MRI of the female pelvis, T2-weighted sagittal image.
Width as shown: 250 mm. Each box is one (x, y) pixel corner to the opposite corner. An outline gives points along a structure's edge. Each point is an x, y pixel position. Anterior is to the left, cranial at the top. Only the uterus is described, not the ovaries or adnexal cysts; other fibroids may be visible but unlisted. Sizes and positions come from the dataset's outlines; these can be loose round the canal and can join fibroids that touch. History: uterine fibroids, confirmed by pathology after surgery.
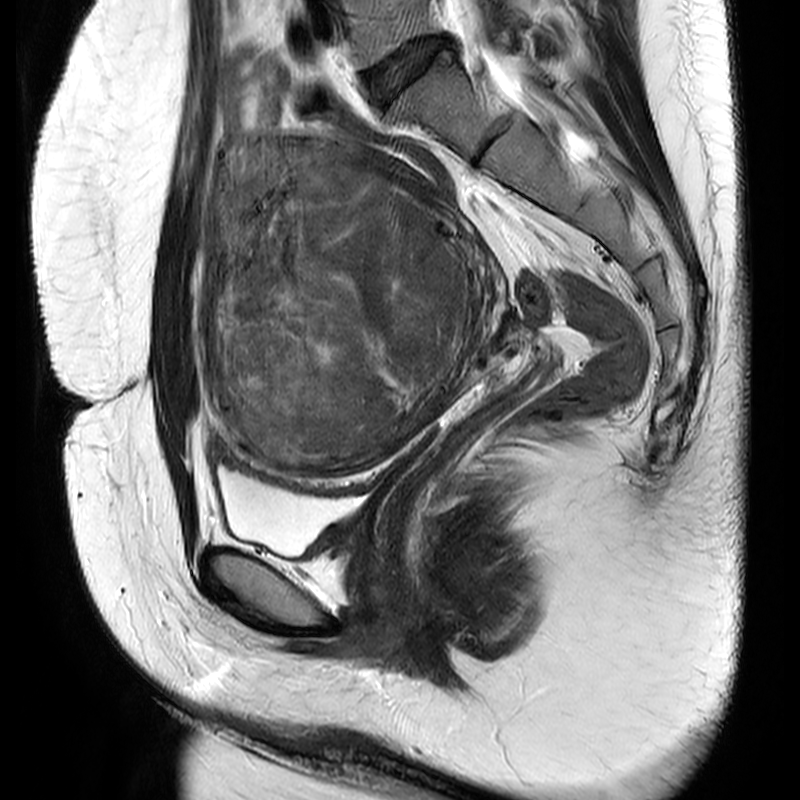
The slice passes through the lateral part of the uterus, away from the endometrium. An intramural/subserosal myoma measures 96 x 81 mm. It bulges the serosal contour. It is T2 isointense to the myometrium.